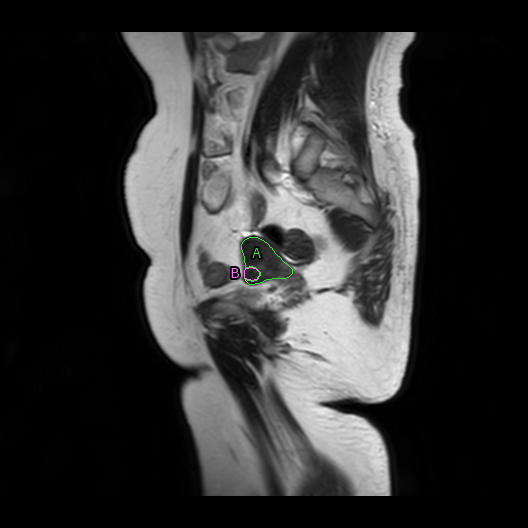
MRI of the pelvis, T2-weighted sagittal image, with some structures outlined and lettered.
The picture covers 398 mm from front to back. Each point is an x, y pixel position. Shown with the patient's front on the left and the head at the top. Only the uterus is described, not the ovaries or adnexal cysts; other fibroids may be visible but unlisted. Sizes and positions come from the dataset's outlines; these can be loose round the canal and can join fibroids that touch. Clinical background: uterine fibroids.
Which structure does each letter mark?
A: myometrium
B: myoma
The plane lies through the lateral part of the uterus. A myoma at (250, 273) measures 13 x 10 mm. It is T2 isointense to the myometrium.